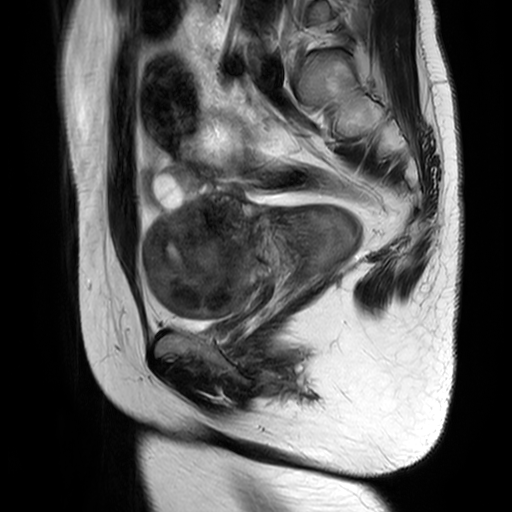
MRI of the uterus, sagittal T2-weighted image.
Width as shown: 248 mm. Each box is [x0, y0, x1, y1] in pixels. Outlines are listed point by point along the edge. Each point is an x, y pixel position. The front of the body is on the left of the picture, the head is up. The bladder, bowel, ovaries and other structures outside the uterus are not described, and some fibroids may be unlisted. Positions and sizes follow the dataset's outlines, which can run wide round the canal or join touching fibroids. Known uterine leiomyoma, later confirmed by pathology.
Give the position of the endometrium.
Box [166, 243, 181, 262].
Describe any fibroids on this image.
Three fibroids are recorded on this image. Fibroid 1 at (224, 215): 2.2 x 2.0 cm, in the posterior uterine body, heterogeneous T2 signal. Fibroid 2 at (185, 295): 1.5 x 1.1 cm, in the anterior body, T2 hypointense to the myometrium. Fibroid 3 at (218, 297): 1.4 x 1.1 cm, in the anterior uterine body, T2 hypointense to the myometrium. This slice cuts fibroid 1 off-center.
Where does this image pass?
The plane lies through the body of the uterus and its endometrium.